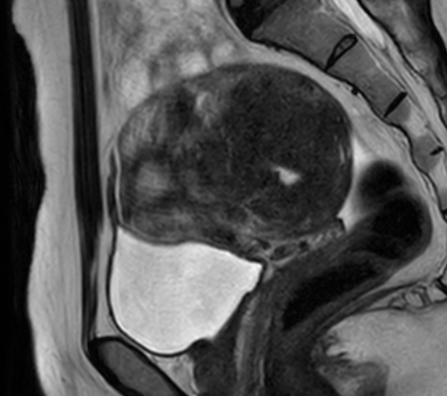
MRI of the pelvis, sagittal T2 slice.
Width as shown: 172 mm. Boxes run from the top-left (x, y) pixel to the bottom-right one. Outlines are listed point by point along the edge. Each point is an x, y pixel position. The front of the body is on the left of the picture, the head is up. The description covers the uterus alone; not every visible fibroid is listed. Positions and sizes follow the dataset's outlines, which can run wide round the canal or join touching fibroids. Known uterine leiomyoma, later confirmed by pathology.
This image runs through the body of the uterus and its endometrium. There is a 68 x 53 mm fibroid in the posterior uterine body.
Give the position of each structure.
The uterus is seen at box (116, 66) to (351, 251).
The endometrial canal occupies box (137, 161) to (171, 200).
The fibroid lies at box (173, 78) to (341, 222).